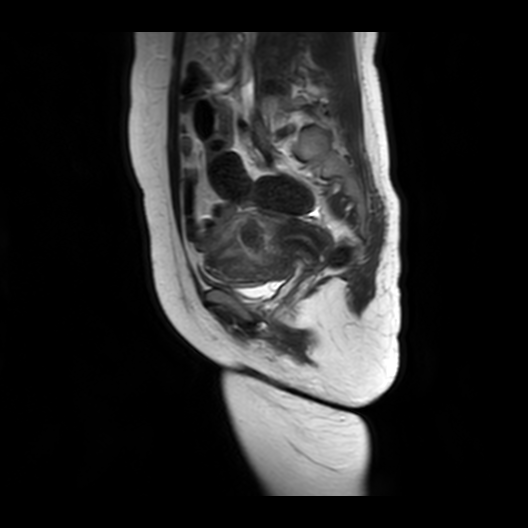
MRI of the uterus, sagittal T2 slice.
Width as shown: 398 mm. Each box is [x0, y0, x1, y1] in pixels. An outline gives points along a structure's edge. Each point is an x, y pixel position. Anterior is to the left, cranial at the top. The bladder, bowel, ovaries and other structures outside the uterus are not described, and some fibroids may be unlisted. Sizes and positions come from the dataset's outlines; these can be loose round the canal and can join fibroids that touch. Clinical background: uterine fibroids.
Level: along the endocervical canal and up the endometrial canal. Anteverted uterus. The uterus is 101 x 56 mm on this image, leiomyomas included. A leiomyoma at (253, 235) measures 25 x 21 mm. It is larger on neighboring slices. There is a nabothian cyst of 4 mm.